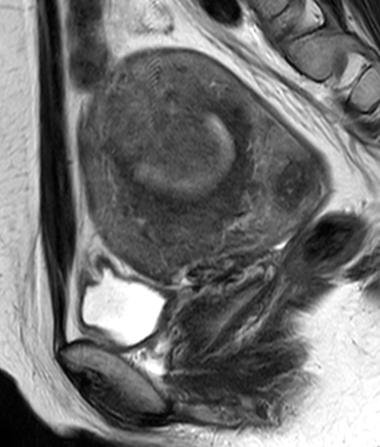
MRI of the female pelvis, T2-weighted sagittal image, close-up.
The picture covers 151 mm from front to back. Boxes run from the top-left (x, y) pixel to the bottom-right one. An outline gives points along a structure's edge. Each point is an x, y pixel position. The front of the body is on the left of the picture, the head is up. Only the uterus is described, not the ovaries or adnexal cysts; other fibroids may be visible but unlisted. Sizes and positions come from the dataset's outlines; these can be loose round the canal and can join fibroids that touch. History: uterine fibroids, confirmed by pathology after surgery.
Level: through the body of the uterus and its endometrium. This slice shows at least three fibroids. Fibroid 1 at (176, 141): 37 x 26 mm, T2 isointense to the myometrium. Fibroid 2 at (181, 236): 32 x 26 mm, intramural, T2 isointense to the myometrium. Fibroid 3 at (297, 178): 23 x 15 mm, T2 hypointense to the myometrium. This slice cuts fibroid 1 off-center.